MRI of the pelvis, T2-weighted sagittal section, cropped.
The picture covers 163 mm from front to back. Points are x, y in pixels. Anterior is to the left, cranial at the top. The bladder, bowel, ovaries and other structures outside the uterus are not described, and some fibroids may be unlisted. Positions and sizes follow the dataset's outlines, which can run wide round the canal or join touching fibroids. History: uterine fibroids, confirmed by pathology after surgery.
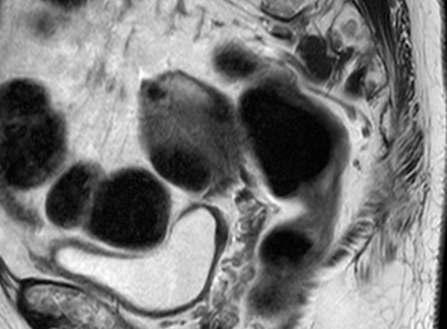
The slice passes through the lateral part of the uterus. Three fibroids are recorded on this image. Fibroid 1: 24 x 14 mm, intramural/subserosal, T2 hypointense to the myometrium. Fibroid 2: 7 x 5 mm, intramural. Fibroid 3: 5 x 5 mm, intramural. Fibroid 1 bulges the serosal contour.
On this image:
- Myometrium: (185, 117)
- Fibroid 1: (185, 169)
- Fibroid 2: (155, 92)
- Fibroid 3: (221, 112)